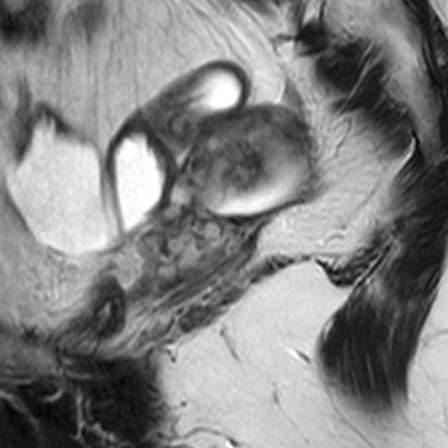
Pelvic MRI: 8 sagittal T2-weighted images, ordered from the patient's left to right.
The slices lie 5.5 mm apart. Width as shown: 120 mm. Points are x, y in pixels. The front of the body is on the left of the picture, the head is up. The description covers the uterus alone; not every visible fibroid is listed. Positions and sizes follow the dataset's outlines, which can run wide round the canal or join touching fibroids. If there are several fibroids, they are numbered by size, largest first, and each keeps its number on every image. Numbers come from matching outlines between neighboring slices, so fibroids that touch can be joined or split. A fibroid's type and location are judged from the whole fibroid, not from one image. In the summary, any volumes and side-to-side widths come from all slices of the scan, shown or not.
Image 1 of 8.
Level: through the left lateral part of the uterus.
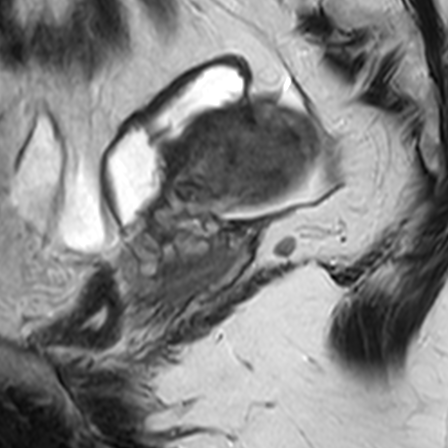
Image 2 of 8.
This image runs through the left lateral part of the uterus.
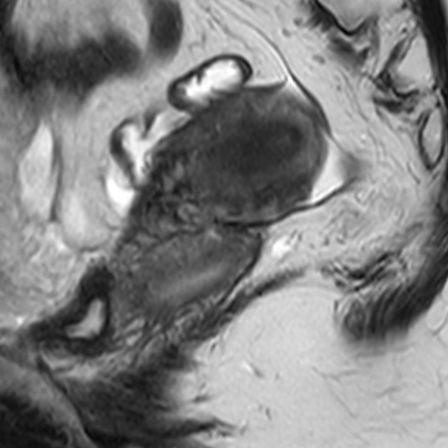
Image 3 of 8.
This image runs through the edge of the endometrial canal.
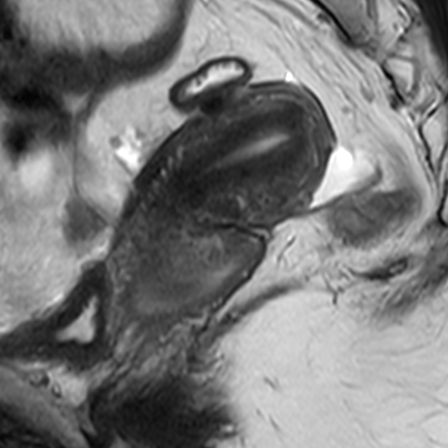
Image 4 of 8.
This image runs through the endometrial canal. This slice shows at least four fibroids. Fibroid 1 at (291, 112): 7 x 7 mm. Fibroid 3 at (212, 102): 8 x 6 mm, intramural/subserosal, in the anterior uterine body. Fibroid 5 at (230, 208): 9 x 4 mm, intramural, in the posterior body just above the isthmus. Fibroid 6 at (197, 197): 6 x 5 mm, intramural.
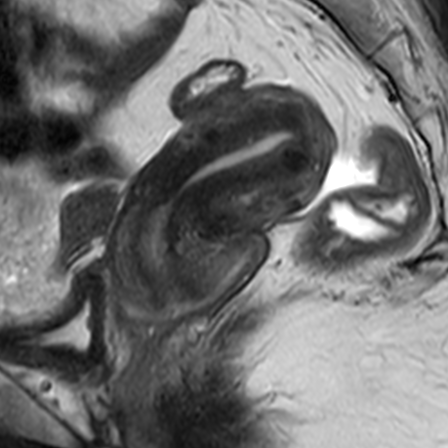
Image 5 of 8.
This image runs through the endometrial and endocervical canals. At least three fibroids are seen. Fibroid 1 at (286, 114): 10 x 9 mm, T2 hypointense to the myometrium. Fibroid 4 at (293, 163): 8 x 6 mm, at the posterior fundus. Fibroid 7 at (208, 134): 5 x 5 mm, intramural, in the anterior body.
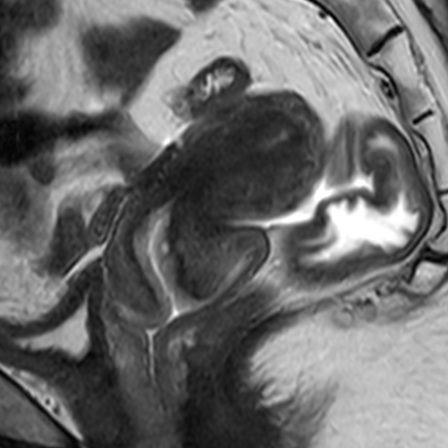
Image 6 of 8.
The plane lies through the endocervical canal and the edge of the endometrial canal. At least two fibroids are seen. Fibroid 1 at (273, 116): 3 x 3 mm. Fibroid 2 at (298, 140): 5 x 4 mm. A 3 mm nabothian cyst is seen.
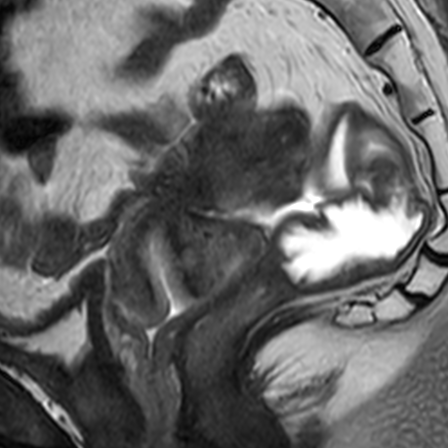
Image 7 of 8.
The slice passes through the endocervical canal, with the endometrium out of plane. At least one fibroid is seen. Fibroid 2 at (289, 134): 8 x 7 mm, intramural.
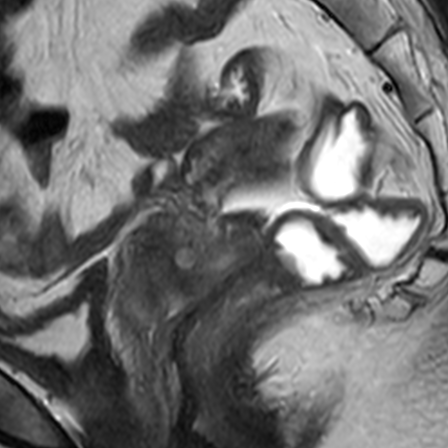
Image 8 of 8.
Level: through the endocervical canal, with the endometrium out of plane.
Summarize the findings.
- The uterus is retroverted.
- The uterus measures 73 x 40 mm on its largest sagittal section.
- At least seven fibroids are recorded.
- Fibroid 1, the largest (image 5): 10 x 9 mm, T2 hypointense to the myometrium.
- Fibroid 2 (image 7): 8 x 7 mm, intramural.
- Fibroid 3 (image 4): 8 x 6 mm, intramural/subserosal, in the anterior uterine body.
- One nabothian cyst of 3 mm.
- Pathology after surgery confirmed uterine fibroids.